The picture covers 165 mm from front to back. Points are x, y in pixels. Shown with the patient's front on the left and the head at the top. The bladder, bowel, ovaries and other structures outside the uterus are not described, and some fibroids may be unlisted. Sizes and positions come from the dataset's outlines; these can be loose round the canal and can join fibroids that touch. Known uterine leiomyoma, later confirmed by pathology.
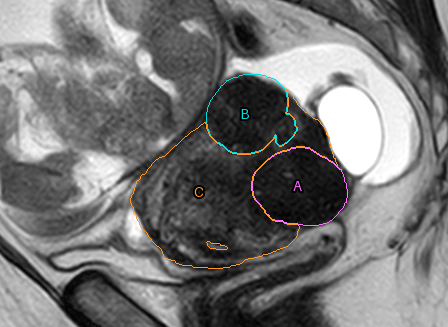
MRI of the pelvis, T2-weighted sagittal section, with some structures outlined and lettered.
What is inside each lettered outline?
A: fibroid 1
B: fibroid 2
C: myometrium
Level: through the isthmus, with most of the endometrium out of plane. This slice shows at least two fibroids. Fibroid 1 at (298, 186): 36 x 29 mm, T2 hypointense to the myometrium. Fibroid 2 at (245, 114): 34 x 31 mm, intramural/subserosal. Fibroid 1 is larger on neighboring slices.